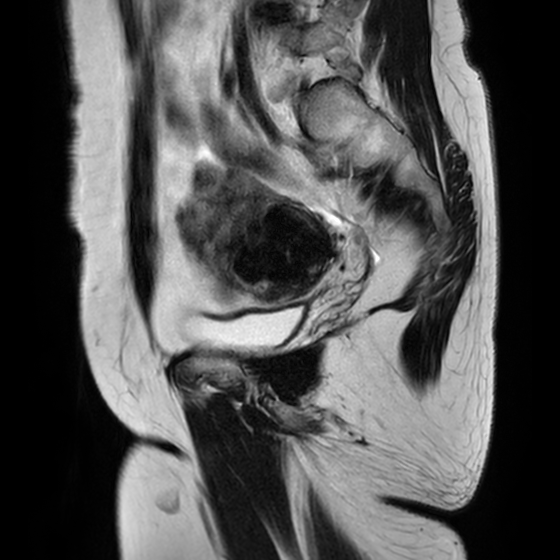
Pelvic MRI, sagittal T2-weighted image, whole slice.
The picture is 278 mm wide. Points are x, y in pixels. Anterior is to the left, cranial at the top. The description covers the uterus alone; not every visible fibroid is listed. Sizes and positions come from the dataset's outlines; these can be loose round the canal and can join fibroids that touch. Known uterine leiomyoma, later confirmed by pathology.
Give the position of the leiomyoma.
(278, 249).
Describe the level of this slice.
The plane lies through the lateral part of the uterus.
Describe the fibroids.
An intramural leiomyoma measures 52 x 42 mm. It reaches the serosa. It is T2 hypointense to the myometrium.